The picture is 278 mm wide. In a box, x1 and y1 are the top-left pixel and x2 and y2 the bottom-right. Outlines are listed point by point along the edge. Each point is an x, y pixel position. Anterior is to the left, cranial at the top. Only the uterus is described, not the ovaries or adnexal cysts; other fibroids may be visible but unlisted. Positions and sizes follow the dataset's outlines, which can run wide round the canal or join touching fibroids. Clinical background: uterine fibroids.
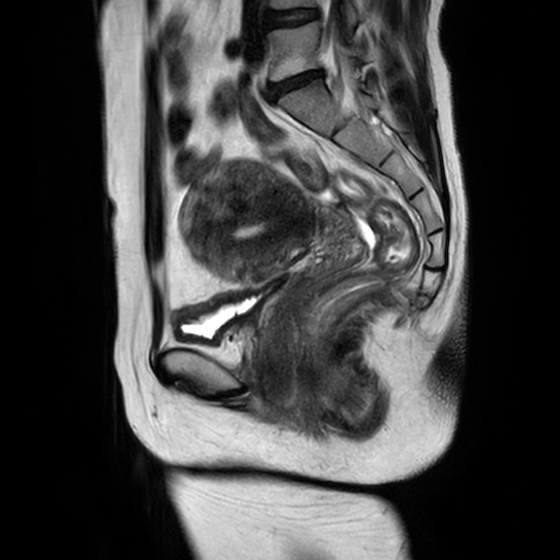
MRI of the female pelvis, sagittal T2 slice, full field of view.
The plane lies through the endometrial canal. There is a 9 x 7 mm intramural fibroid in the posterior body just below the fundus.
Whole uterus: outline 235,158 258,160 288,178 302,194 313,221 310,251 304,258 279,273 244,283 229,282 195,260 179,228 179,208 194,179 208,166.
The endometrial canal lies at box x1=233 y1=225 x2=263 y2=237.
Fibroid: box x1=231 y1=199 x2=247 y2=212.